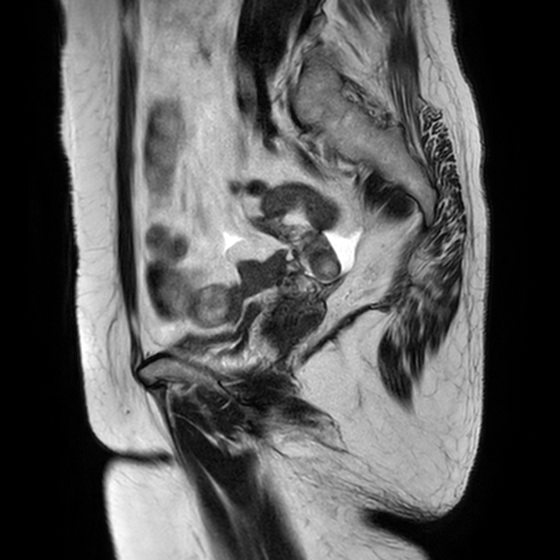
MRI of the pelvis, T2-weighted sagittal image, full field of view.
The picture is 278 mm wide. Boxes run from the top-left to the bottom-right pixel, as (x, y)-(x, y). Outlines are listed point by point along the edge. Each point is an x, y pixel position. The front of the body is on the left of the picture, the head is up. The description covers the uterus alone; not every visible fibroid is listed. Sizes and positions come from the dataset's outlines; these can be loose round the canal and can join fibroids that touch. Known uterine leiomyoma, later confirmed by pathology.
Level: through the cervix, with little or none of the uterine body in plane.
On this image:
- Cervix: box (261, 294)-(323, 352)